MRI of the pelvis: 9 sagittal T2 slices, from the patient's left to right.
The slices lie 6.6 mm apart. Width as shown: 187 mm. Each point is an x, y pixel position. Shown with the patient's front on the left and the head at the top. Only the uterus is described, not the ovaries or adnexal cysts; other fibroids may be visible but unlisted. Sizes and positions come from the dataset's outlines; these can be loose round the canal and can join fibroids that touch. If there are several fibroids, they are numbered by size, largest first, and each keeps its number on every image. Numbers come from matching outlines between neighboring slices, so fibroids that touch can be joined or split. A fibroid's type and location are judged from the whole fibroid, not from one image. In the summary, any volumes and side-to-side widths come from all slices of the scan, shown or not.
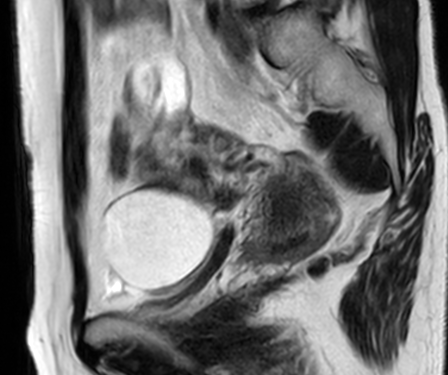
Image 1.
This image runs through the left lateral part of the uterus, away from the endometrium.
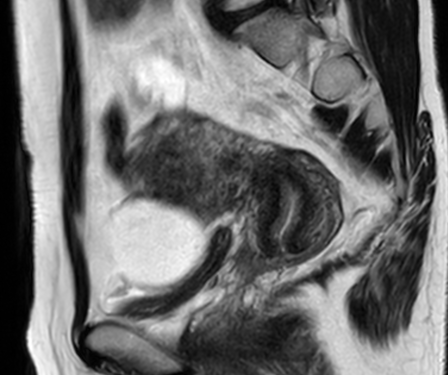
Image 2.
This image runs through the endocervical canal, with the endometrium out of plane.
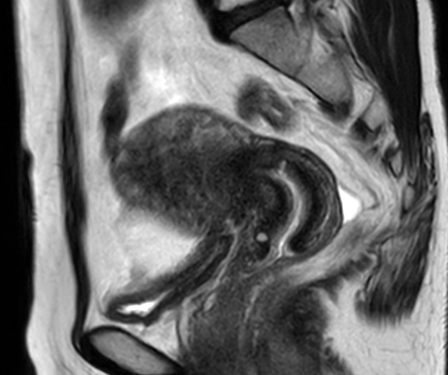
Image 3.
The plane lies through the endometrial and endocervical canals. There is a nabothian cyst of 6 mm.
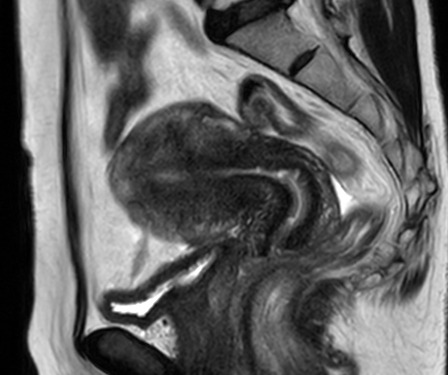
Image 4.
This image runs along the endocervical canal and up the endometrial canal. There are nabothian cysts, up to 3 mm.
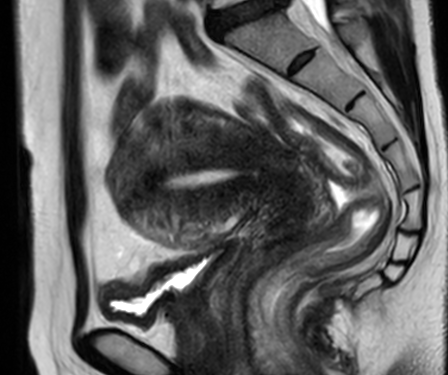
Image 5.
The plane lies through the endometrial canal.
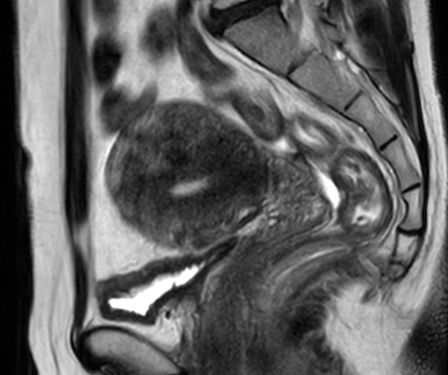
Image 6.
This image runs through the endometrial canal. One myoma is recorded on this image. Myoma 2 at (177, 157): 9 x 7 mm, intramural, in the posterior uterine body.
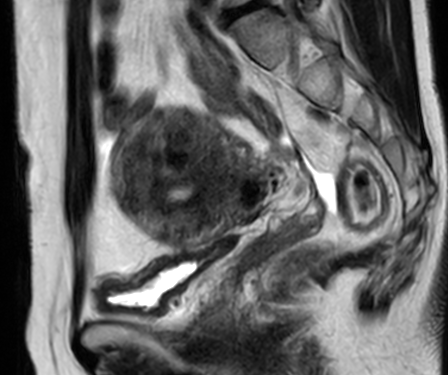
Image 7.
This image runs through the endometrial canal. This slice shows at least two myomas. Myoma 1 at (249, 191): 13 x 9 mm, intramural, in the anterior body just above the isthmus. Myoma 2 at (179, 160): 10 x 8 mm, intramural, in the posterior body. Both are hypointense to the myometrium on T2.
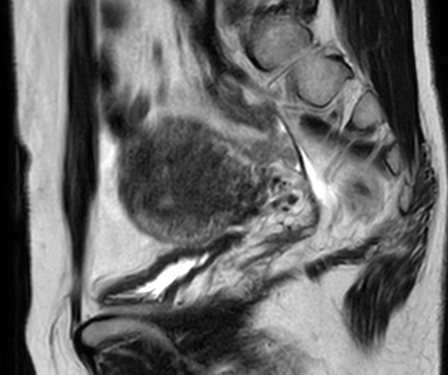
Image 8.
The plane lies through the edge of the endometrial canal.
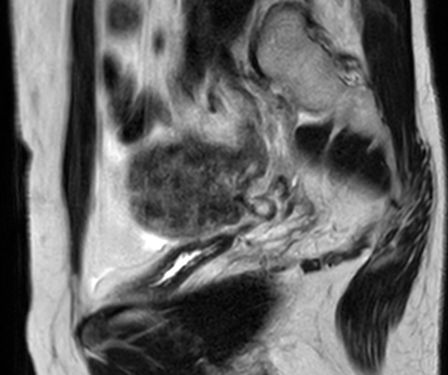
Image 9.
The slice passes through the right lateral part of the uterus.
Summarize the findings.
- The uterus lies anteverted.
- The uterus measures 98 x 59 mm on its largest sagittal section.
- There are at least two myomas.
- Myoma 1, the largest (image 7): 13 x 9 mm, intramural, in the anterior body just above the isthmus, T2 hypointense to the myometrium.
- Myoma 2 (image 7): 10 x 8 mm, intramural, in the posterior uterine body, T2 hypointense to the myometrium.
- Nabothian cysts measure up to 6 mm.
- Pathology after surgery confirmed uterine fibroids.